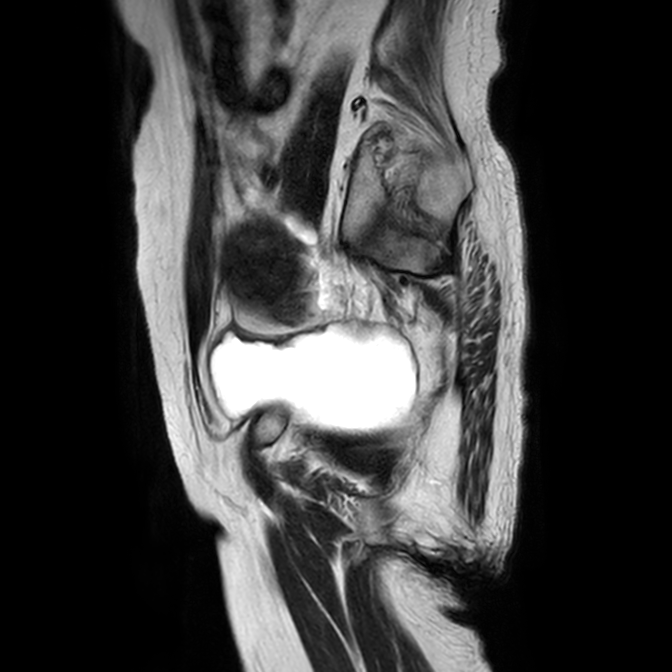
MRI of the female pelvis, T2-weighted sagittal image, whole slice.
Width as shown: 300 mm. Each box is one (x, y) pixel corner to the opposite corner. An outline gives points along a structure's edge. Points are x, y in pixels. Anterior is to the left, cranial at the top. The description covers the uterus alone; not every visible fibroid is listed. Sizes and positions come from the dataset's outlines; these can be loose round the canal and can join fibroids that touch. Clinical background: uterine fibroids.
The plane lies through the lateral part of the uterus, away from the endometrium. There is a 38 x 32 mm myoma. It is larger on neighboring slices. It is hypointense to the myometrium on T2.
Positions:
- Uterus: box (223, 210) to (321, 326)
- Myoma: box (223, 220) to (293, 302)